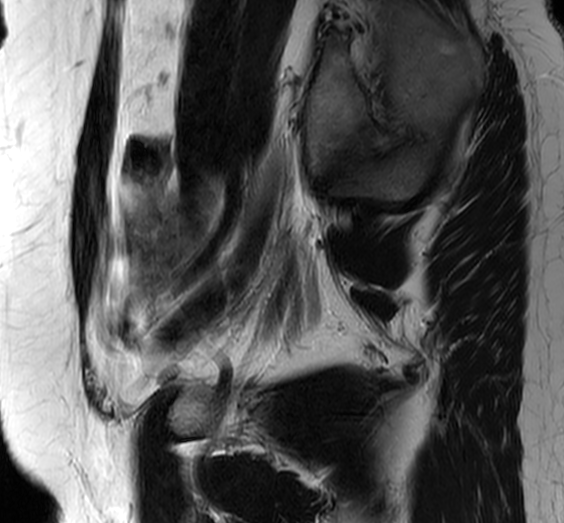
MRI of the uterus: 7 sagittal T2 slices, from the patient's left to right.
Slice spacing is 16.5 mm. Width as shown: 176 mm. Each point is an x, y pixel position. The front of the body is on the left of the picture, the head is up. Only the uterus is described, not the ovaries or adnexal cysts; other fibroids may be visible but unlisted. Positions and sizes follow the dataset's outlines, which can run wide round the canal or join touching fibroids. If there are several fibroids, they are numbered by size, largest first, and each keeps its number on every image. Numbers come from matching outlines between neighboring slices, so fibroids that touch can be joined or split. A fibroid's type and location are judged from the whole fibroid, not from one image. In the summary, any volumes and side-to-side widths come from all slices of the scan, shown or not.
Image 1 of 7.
Level: through the left lateral part of the uterus.
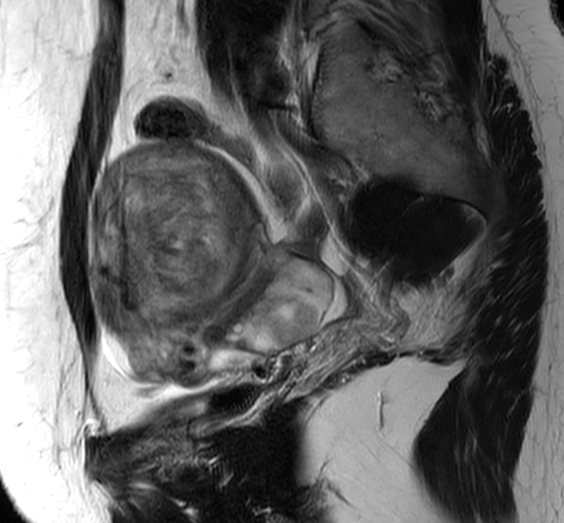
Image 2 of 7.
Level: through the left lateral part of the uterus. One fibroid is recorded on this image. Fibroid 1 at (172, 231): 5.1 x 4.8 cm, transmural (submucosal/subserosal).
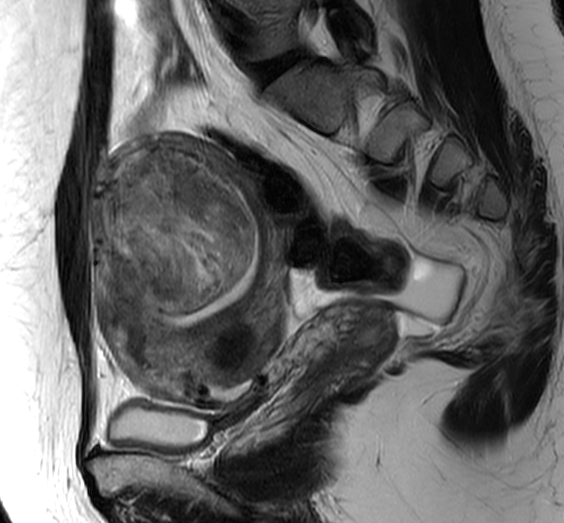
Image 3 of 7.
This image runs through the endometrial canal. Two fibroids are recorded on this image. Fibroid 1 at (179, 222): 5.3 x 4.4 cm, transmural (submucosal/subserosal). Fibroid 2 at (230, 348): 1.7 x 1.3 cm, T2 hypointense to the myometrium.
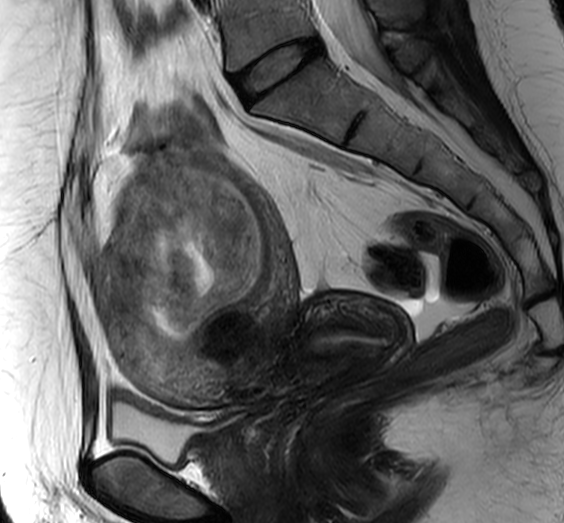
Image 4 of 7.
The plane lies through the endocervical canal and the edge of the endometrial canal. This slice shows at least two fibroids. Fibroid 1 at (195, 243): 5.1 x 4.2 cm, transmural (submucosal/subserosal). Fibroid 2 at (225, 340): 2.1 x 1.5 cm, T2 hypointense to the myometrium.
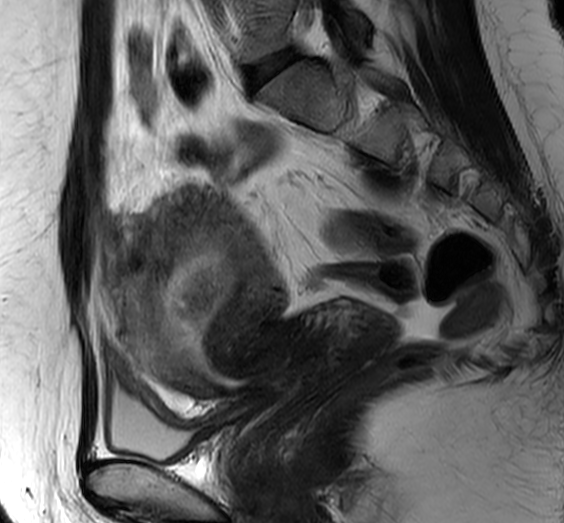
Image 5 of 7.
The slice passes through the body of the uterus and its endometrium. One fibroid is recorded on this image. Fibroid 1 at (193, 298): 2.6 x 1.3 cm.
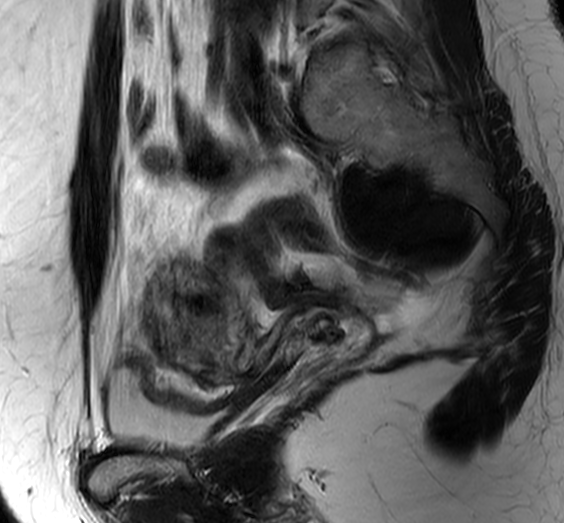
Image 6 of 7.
This image runs through the right lateral part of the uterus. At least one fibroid is seen. Fibroid 3 at (200, 304): 1.1 x 0.6 cm, intramural.
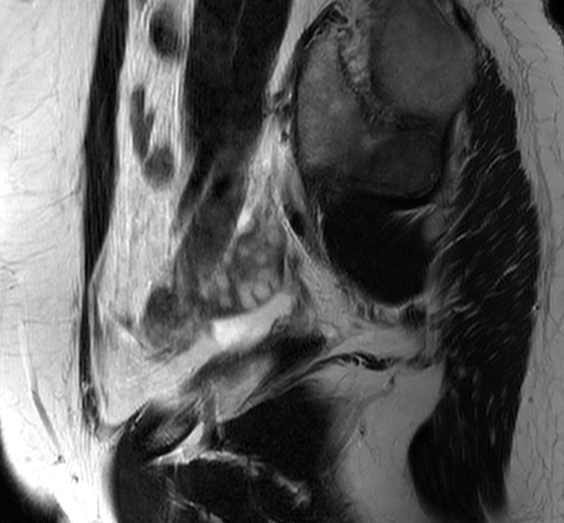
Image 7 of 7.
The slice passes through the right lateral part of the uterus, away from the endometrium.
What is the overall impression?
Uterine size with any fibroids: about 10.5 x 7.8 x 10.4 cm, 310 mL. There are at least three fibroids. Fibroid 1, the largest (image 3): 5.3 x 4.4 cm, transmural (submucosal/subserosal). Fibroid 2 (image 4): 2.1 x 1.5 cm, T2 hypointense to the myometrium. The fibroids together take up about 96 mL.